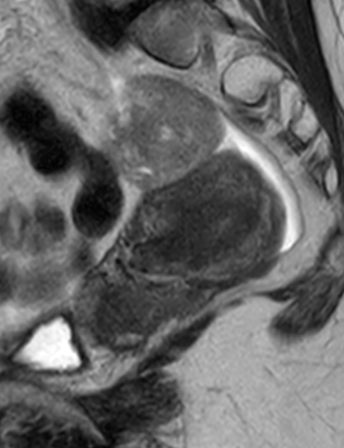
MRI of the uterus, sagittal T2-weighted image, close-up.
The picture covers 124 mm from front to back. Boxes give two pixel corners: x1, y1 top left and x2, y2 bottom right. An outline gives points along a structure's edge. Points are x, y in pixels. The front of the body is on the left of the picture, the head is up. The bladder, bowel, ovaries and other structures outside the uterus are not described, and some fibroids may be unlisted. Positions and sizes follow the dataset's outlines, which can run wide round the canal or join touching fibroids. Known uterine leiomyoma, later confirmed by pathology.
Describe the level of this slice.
The plane lies through the lateral part of the uterus, away from the endometrium.
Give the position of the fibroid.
Box x1=109 y1=74 x2=225 y2=191.
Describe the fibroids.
There is a 44 x 42 mm subserosal fibroid. More than half of it projects beyond the myometrium. It is of intermediate signal on T2.